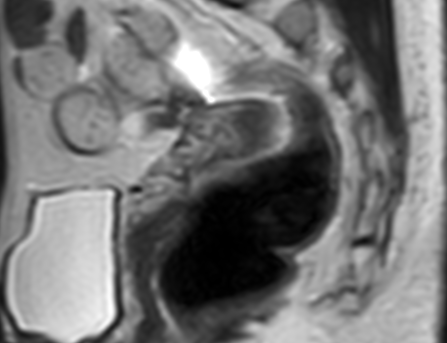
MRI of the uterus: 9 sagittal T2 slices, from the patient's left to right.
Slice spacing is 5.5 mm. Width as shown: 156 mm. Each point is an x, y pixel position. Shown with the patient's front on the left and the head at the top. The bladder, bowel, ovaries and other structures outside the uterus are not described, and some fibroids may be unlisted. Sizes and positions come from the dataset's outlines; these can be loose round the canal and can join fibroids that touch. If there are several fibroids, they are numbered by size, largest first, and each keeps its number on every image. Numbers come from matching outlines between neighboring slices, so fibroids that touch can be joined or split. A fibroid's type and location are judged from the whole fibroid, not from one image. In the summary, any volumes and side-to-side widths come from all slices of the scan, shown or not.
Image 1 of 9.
This image runs through the left lateral part of the uterus.
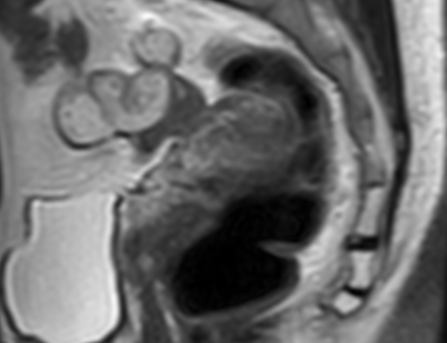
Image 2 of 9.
The slice passes through the endocervical canal, with the endometrium out of plane.
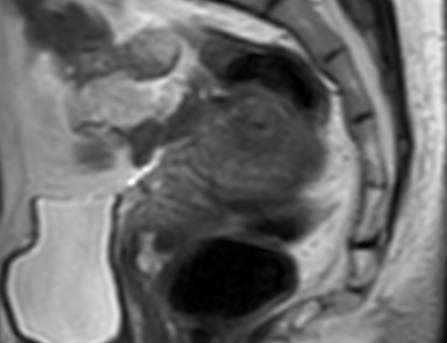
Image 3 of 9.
Level: through the cervix and its canal but beside the endometrium.
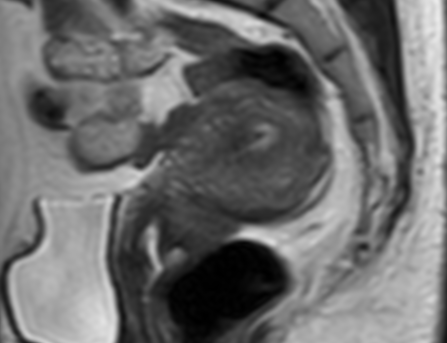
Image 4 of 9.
This image runs through the endometrial and endocervical canals.
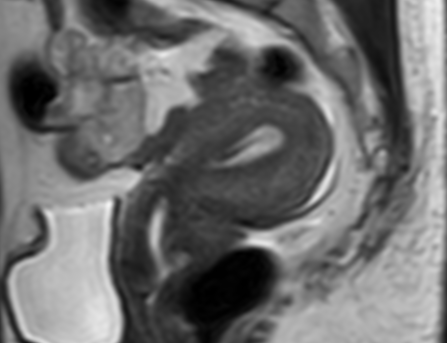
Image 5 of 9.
The slice passes through the endometrial and endocervical canals.
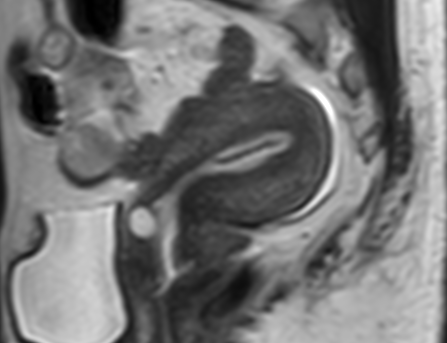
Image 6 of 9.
The slice passes along the endocervical canal and up the endometrial canal. The uterus is 9.6 x 5.6 cm on this image. A 1.2 cm nabothian cyst is seen.
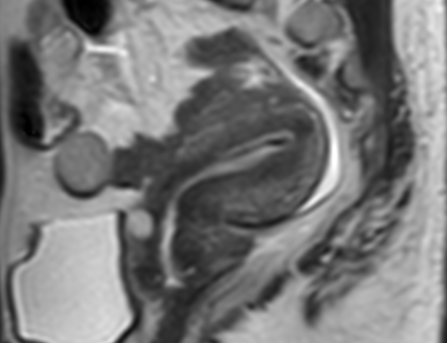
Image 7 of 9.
The slice passes through the endometrial and endocervical canals. A 1.0 x 0.9 cm myoma is seen in the fundus at (300, 124). It is hypointense to the myometrium on T2. A 1.2 cm nabothian cyst is seen.
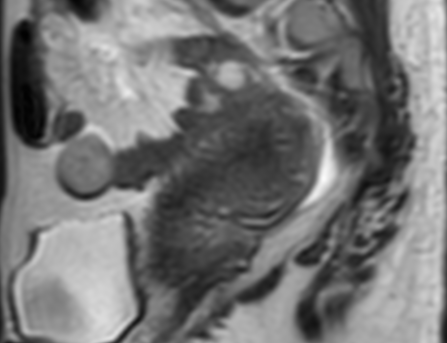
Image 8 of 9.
Level: through the right lateral part of the uterus, away from the endometrium.
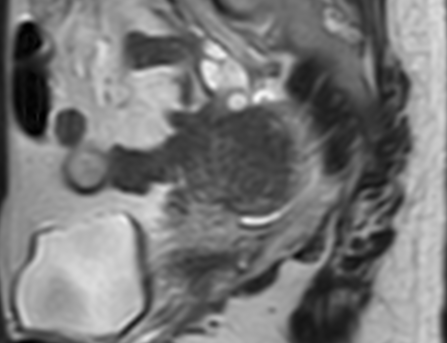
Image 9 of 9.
The slice passes through the right lateral part of the uterus, away from the endometrium.
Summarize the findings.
- Retroverted uterus.
- With any fibroids the uterus measures about 9.6 x 5.6 x 5.0 cm (two sagittal diameters x width) and 120 mL.
- A single myoma is recorded.
- The myoma (image 7): 1.0 x 0.9 cm, at the fundus, T2 hypointense to the myometrium.
- Nabothian cysts are present, up to 1.2 cm.
- Pathology after surgery confirmed uterine fibroids.